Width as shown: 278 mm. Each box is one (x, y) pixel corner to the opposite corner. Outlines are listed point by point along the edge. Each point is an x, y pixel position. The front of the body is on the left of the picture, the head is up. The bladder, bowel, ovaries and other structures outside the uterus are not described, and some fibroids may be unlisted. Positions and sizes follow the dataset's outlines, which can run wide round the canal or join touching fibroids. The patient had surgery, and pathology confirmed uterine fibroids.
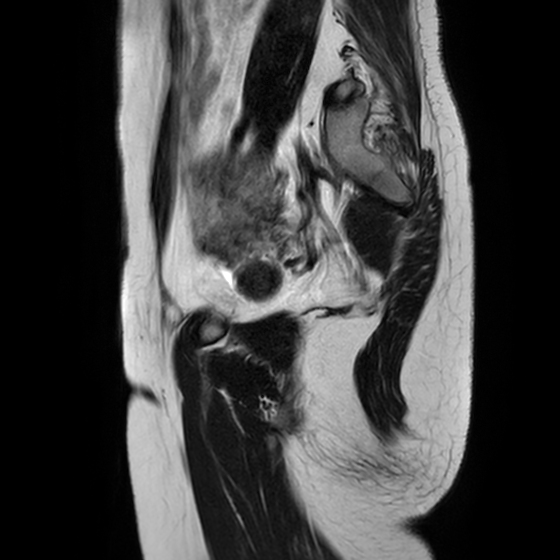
MRI of the pelvis, T2-weighted sagittal section, full field of view.
Findings: The slice passes through the lateral part of the uterus. A 2.5 x 2.3 cm subserosal myoma is seen at (258, 279). It is mostly exophytic.
Impression: Subserosal uterine myoma, 2.5 x 2.3 cm in this plane.